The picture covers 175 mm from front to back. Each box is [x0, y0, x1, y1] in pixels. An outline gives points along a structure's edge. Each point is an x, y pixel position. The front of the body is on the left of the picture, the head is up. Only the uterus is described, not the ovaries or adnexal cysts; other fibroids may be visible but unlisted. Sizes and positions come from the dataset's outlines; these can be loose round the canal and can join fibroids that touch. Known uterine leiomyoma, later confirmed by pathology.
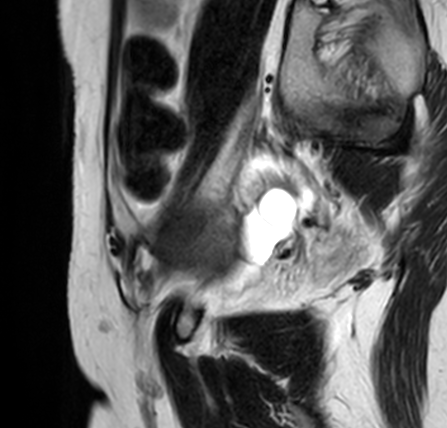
MRI of the pelvis, T2-weighted sagittal section, cropped.
Level: through the lateral part of the uterus.
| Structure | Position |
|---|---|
| whole uterus | box [152, 202, 233, 268] |